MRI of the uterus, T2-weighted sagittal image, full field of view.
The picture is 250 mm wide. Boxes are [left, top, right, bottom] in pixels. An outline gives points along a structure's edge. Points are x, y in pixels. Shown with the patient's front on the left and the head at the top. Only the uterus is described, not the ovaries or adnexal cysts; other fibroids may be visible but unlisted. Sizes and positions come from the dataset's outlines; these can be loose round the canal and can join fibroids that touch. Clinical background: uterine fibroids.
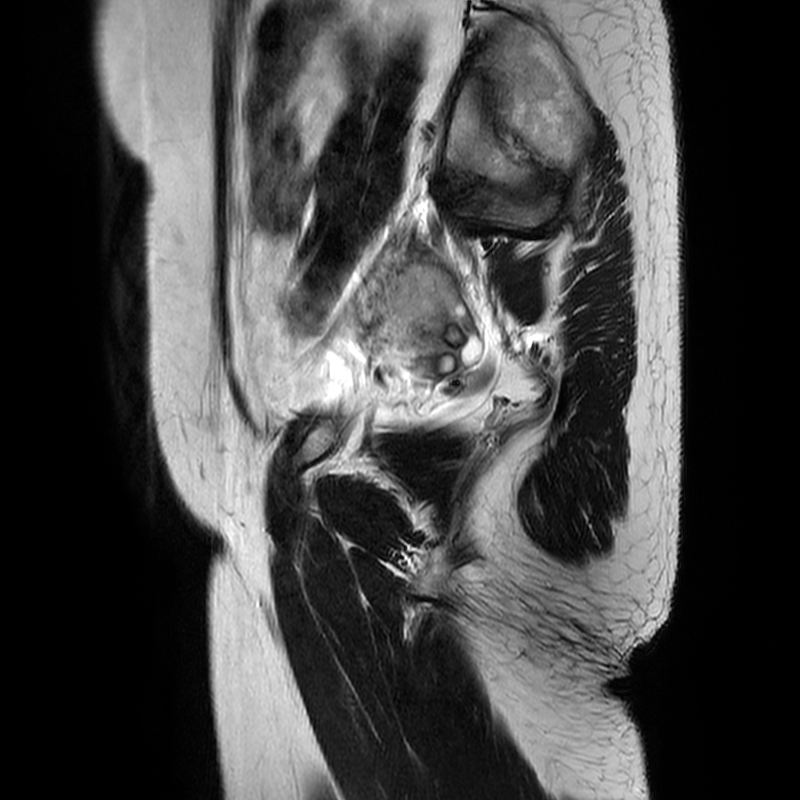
The plane lies through the lateral part of the uterus, away from the endometrium.
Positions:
- Uterus: box [352, 237, 495, 395]